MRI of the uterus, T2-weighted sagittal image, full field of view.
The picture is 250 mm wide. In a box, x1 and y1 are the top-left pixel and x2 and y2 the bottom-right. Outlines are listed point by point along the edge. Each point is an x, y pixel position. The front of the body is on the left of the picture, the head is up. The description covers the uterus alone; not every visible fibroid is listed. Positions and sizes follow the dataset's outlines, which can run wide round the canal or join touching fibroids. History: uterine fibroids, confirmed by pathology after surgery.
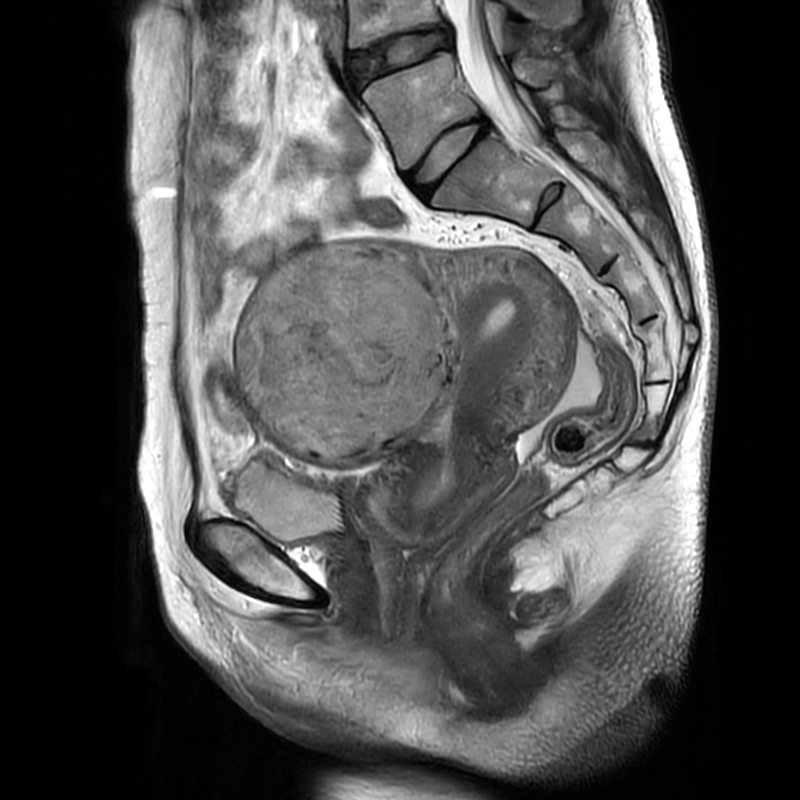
The plane lies through the endometrial and endocervical canals. Size of the uterus in this plane: 10.8 x 9.9 cm, myomas included. At least three myomas are seen. Myoma 1: 6.7 x 6.6 cm, intramural/subserosal, in the anterior body, intermediate T2 signal. Myoma 2: 10 x 9 mm, intramural, in the posterior uterine body, T2 isointense to the myometrium. Myoma 3: 10 x 6 mm, intramural, in the posterior body.
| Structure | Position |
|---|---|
| uterus | box x1=235 y1=241 x2=573 y2=545 |
| endometrial and endocervical canal | outline 449,406 455,485 445,497 434,502 424,512 419,522 417,500 425,488 440,474 444,450 441,444 427,442 421,438 441,424 |
| endometrial canal | outline 502,301 506,301 513,308 511,318 497,332 483,341 477,341 488,315 |
| myoma 1 | box x1=237 y1=246 x2=449 y2=455 |
| myoma 2 | box x1=504 y1=386 x2=533 y2=412 |
| myoma 3 | box x1=534 y1=360 x2=552 y2=389 |